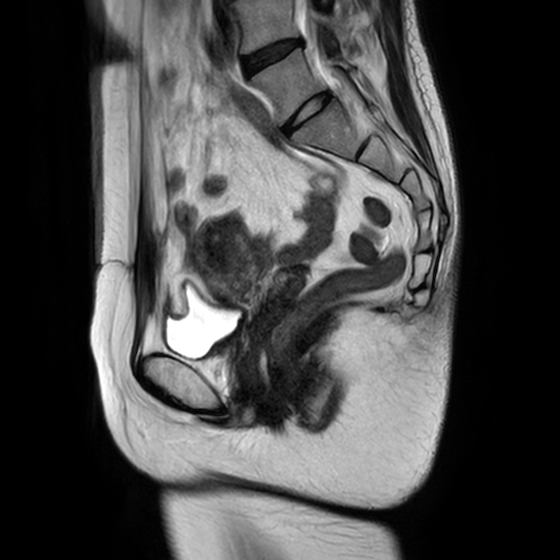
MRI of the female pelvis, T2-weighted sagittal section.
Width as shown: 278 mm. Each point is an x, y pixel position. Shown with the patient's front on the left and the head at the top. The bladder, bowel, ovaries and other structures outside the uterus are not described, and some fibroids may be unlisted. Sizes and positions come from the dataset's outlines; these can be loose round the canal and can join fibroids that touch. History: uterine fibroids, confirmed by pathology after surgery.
The slice passes through the myometrium, at the margin of the endometrial canal.
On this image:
- Myometrium: (229, 267)
- Endometrium: (215, 238)